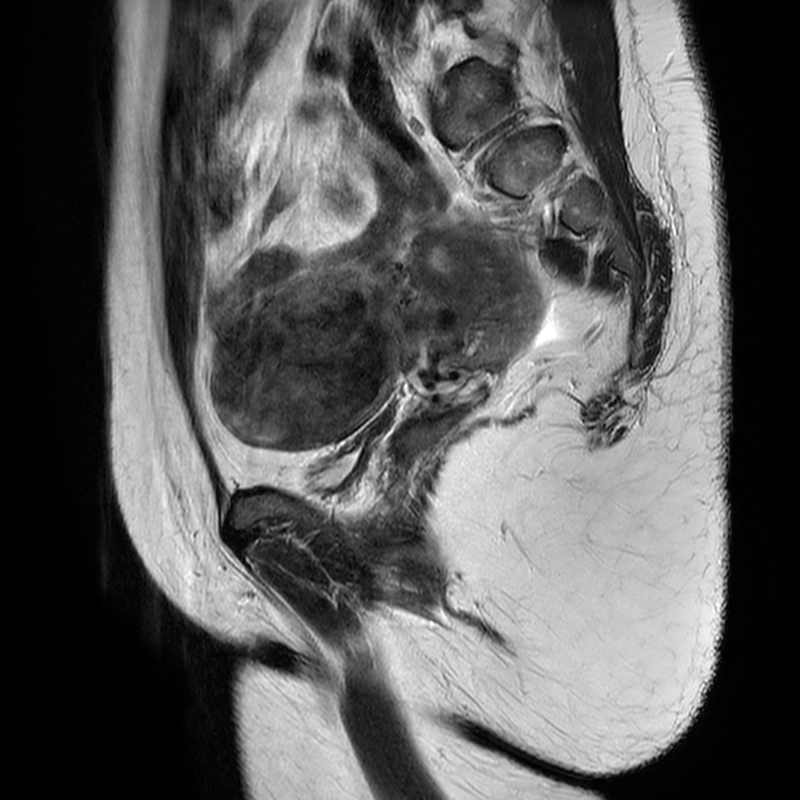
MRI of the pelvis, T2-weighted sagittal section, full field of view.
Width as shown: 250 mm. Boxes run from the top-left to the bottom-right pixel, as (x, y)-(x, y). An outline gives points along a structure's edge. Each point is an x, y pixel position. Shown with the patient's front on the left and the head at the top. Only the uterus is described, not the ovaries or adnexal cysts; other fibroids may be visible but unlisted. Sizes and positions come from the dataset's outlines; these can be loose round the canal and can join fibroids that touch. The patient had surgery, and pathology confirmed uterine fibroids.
Level: through the endometrial canal. Two leiomyomas are recorded on this image. Leiomyoma 1 at (305, 363): 67 x 52 mm, subserosal. Leiomyoma 2 at (447, 318): 6 x 5 mm, intramural. More than half of leiomyoma 1 projects beyond the myometrium.